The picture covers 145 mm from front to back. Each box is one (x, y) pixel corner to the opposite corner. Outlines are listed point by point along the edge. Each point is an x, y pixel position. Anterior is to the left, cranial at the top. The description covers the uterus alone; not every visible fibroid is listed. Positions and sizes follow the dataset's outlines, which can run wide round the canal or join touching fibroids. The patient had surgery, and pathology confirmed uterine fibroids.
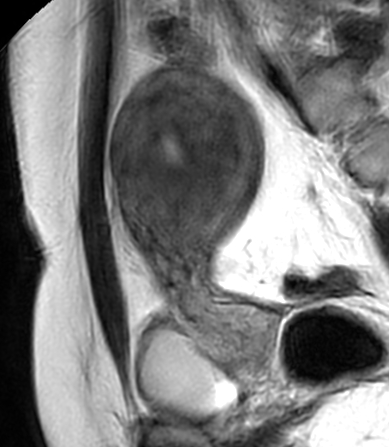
MRI of the pelvis, sagittal T2 slice.
The plane lies through the endometrial canal.
Structures:
- Whole uterus: box (113, 67) to (262, 298)
- Endometrial canal: box (162, 136) to (179, 164)